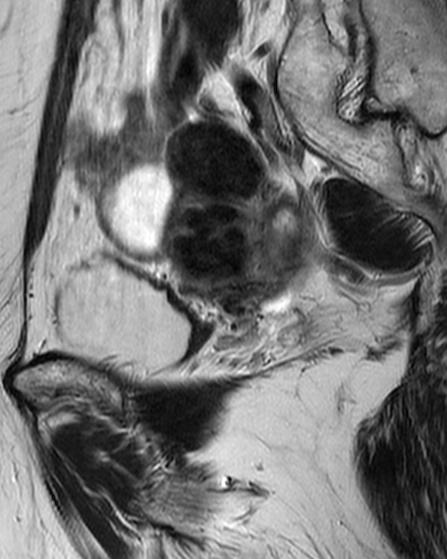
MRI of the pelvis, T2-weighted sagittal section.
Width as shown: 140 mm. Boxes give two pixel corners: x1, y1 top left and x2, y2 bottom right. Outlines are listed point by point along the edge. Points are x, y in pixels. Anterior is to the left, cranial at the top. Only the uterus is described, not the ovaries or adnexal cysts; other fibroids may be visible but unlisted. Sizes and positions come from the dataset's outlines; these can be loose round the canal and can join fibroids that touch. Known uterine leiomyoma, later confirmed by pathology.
Level: through the lateral part of the uterus. Two fibroids are recorded on this image. Fibroid 1 at (211, 158): 3.2 x 2.5 cm. Fibroid 2 at (215, 251): 2.7 x 2.6 cm. Both are hypointense to the myometrium on T2.